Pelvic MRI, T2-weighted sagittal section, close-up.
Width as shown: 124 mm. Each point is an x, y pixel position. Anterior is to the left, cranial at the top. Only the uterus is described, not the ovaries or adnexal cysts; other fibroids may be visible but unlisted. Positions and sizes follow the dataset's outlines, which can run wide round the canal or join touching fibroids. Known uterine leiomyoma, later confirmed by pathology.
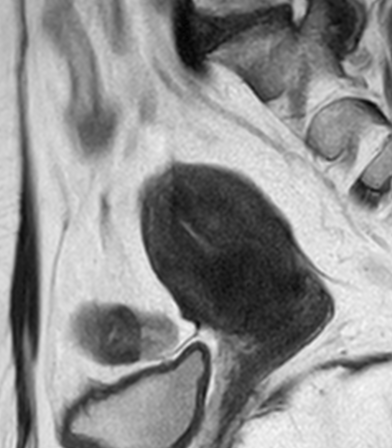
The plane lies through the myometrium, at the margin of the endometrial canal. A fibroid measures 26 x 23 mm. It is hypointense to the myometrium on T2.
Myometrium: (227, 211).
The endometrial canal lies at (186, 227).
Fibroid: (229, 277).